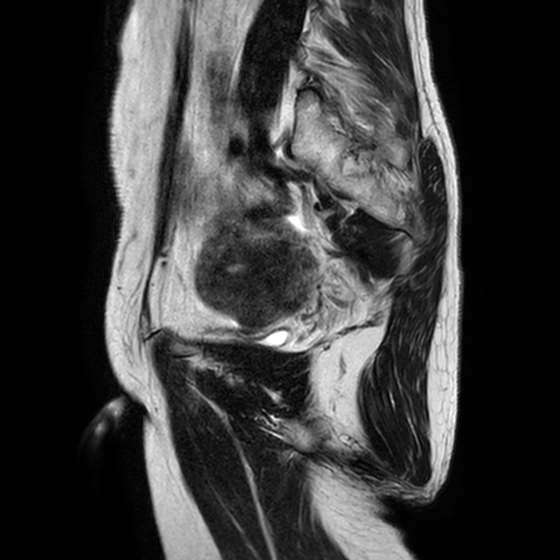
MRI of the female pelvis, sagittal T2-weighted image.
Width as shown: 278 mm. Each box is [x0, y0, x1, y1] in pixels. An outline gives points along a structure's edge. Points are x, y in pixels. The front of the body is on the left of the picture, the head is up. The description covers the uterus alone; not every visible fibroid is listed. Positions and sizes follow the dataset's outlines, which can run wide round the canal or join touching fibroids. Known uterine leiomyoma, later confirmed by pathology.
The slice passes through the endometrial canal.
[{"name": "whole uterus", "at": "box [194, 218, 319, 328]"}, {"name": "endometrial canal", "at": "box [226, 262, 247, 272]"}]